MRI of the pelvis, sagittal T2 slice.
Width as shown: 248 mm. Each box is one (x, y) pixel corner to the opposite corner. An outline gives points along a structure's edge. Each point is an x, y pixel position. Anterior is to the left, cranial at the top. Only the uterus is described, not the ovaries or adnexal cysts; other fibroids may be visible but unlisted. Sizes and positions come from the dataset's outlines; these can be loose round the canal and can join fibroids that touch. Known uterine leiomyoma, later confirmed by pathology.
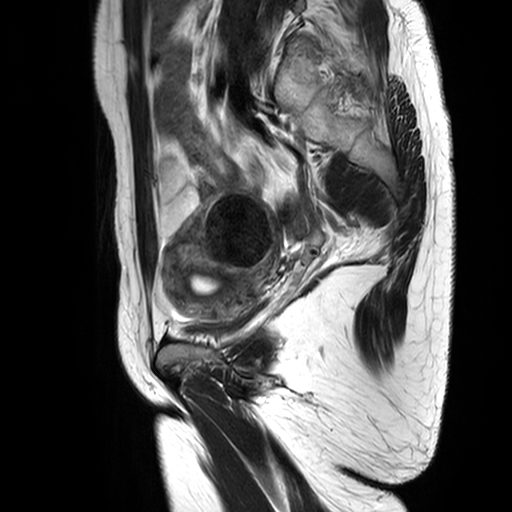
The slice passes through the body of the uterus and its endometrium. A 37 x 33 mm myoma is seen low in the posterior body, near the isthmus. It is hypointense to the myometrium on T2.